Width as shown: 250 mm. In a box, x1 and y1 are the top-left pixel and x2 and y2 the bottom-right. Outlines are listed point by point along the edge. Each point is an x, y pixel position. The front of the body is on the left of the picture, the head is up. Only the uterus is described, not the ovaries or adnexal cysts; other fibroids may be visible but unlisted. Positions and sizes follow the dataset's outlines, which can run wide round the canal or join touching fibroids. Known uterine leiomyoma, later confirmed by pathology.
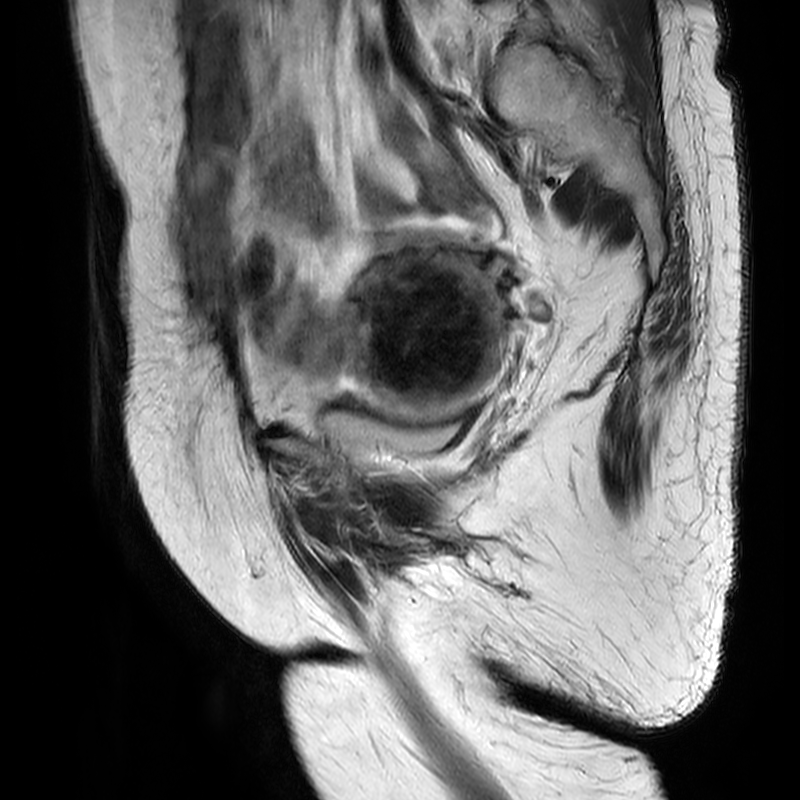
MRI of the pelvis, T2-weighted sagittal section, full field of view.
Findings: Level: through the lateral part of the uterus, away from the endometrium. A 43 x 42 mm leiomyoma is seen. It is T2 hypointense to the myometrium.
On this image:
- Uterus with any fibroids: outline 423,250 457,254 492,281 505,305 506,336 488,383 446,407 405,409 354,377 340,305 347,286 377,256
- Leiomyoma: outline 415,264 466,278 484,316 477,367 449,391 394,389 366,364 366,296 375,280
Impression: Uterine leiomyoma, 43 x 42 mm in this plane.